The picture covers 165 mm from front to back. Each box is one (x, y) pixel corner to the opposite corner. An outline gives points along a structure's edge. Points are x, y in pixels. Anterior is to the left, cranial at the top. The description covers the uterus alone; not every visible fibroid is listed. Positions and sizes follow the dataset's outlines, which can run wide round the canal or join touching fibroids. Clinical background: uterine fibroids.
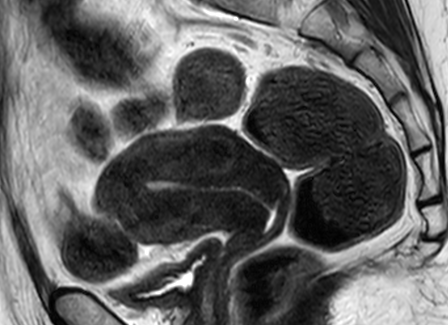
MRI of the pelvis, sagittal T2-weighted image, magnified view.
The plane lies along the endocervical canal and up the endometrial canal. The uterus lies anteverted. In this plane the uterus measures 72 x 44 mm, leiomyomas included. This slice shows at least four leiomyomas. Leiomyoma 1 at (217, 156): 16 x 13 mm, intramural, in the posterior isthmus. Leiomyoma 2 at (227, 211): 19 x 10 mm, in the anterior isthmus. Leiomyoma 3 at (180, 205): 9 x 8 mm, in the anterior body. Leiomyoma 4 at (137, 164): 7 x 6 mm, in the posterior fundus.